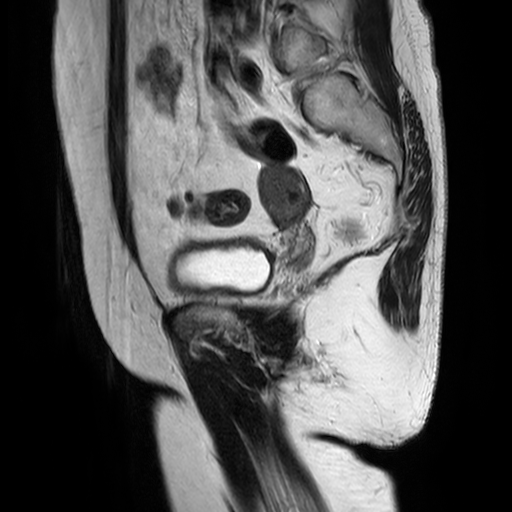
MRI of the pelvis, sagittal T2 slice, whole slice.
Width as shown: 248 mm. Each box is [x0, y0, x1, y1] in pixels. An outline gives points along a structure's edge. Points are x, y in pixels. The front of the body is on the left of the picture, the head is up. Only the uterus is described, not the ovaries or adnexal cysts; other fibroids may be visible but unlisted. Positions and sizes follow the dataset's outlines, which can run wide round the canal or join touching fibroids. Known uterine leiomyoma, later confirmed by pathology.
The plane lies through the lateral part of the uterus, away from the endometrium. There is a 7 x 6 mm intramural leiomyoma.
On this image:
- Uterus with any fibroids: box [257, 167, 311, 228]
- Leiomyoma: box [287, 190, 297, 202]